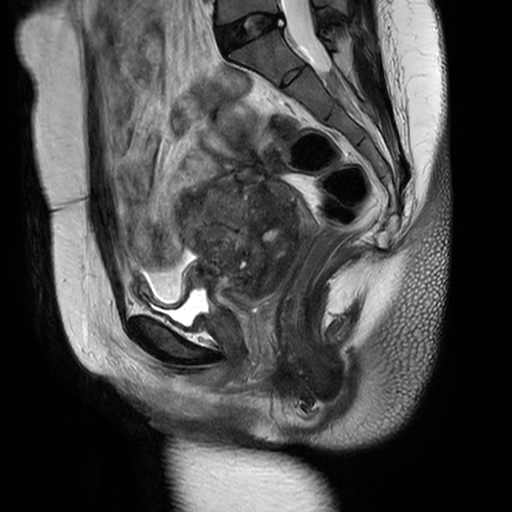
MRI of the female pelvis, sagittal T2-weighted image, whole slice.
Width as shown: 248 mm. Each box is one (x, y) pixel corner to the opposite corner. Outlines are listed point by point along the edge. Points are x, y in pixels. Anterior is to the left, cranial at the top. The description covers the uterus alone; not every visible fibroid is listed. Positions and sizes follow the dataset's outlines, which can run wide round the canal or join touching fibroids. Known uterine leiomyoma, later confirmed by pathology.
The slice passes through the canal at the isthmus. A leiomyoma at (216, 236) measures 10 x 8 mm. It is about isointense to the myometrium on T2.